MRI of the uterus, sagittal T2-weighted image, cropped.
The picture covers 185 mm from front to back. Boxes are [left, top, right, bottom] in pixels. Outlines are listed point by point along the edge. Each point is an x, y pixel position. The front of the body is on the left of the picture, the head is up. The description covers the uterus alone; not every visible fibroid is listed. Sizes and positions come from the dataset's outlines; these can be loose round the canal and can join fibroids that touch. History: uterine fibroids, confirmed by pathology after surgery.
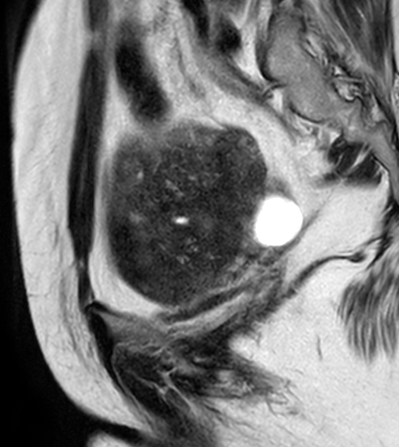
This image runs through the lateral part of the uterus, away from the endometrium. This slice shows at least five fibroids. Fibroid 1: 39 x 19 mm, T2 isointense to the myometrium. Fibroid 2: 29 x 22 mm, intramural/subserosal, heterogeneous T2 signal. Fibroid 3: 30 x 18 mm, intramural/subserosal. Fibroid 4: 17 x 13 mm, T2 hypointense to the myometrium. Fibroid 5: 15 x 12 mm, intramural.
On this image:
- Whole uterus: box [103, 126, 266, 304]
- Fibroid 1: box [159, 210, 241, 256]
- Fibroid 2: box [216, 128, 266, 188]
- Fibroid 3: box [118, 251, 171, 301]
- Fibroid 4: box [109, 217, 134, 251]
- Fibroid 5: box [118, 158, 141, 189]